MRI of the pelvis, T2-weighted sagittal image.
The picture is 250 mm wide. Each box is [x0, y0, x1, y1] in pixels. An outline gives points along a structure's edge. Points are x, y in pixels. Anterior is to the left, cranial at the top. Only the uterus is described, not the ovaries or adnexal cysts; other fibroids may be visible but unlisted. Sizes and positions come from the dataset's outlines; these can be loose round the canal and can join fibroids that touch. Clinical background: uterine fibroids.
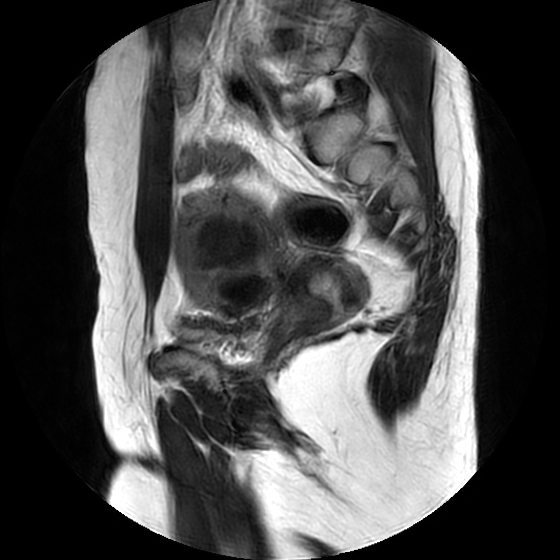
The slice passes through the endocervical canal, with the endometrium out of plane. Two myomas are recorded on this image. Myoma 1 at (223, 241): 32 x 26 mm. Myoma 2 at (242, 292): 24 x 16 mm, intramural. Both are T2 hypointense to the myometrium. Myoma 1 is larger on neighboring slices.